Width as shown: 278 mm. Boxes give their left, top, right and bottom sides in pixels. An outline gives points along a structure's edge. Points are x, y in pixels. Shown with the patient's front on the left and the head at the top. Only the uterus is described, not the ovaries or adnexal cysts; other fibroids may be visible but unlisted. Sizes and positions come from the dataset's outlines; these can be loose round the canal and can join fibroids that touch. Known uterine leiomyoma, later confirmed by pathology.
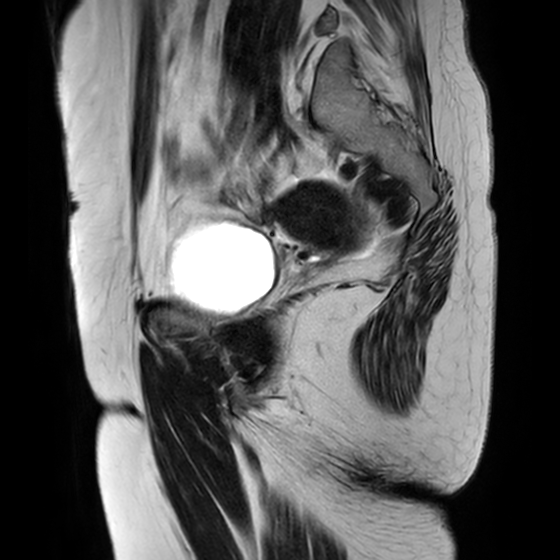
MRI of the pelvis, sagittal T2 slice, whole slice.
This image runs through a fibroid, away from the endometrium. A 43 x 34 mm fibroid is seen. On T2 it is hypointense relative to the myometrium.
[{"name": "fibroid", "at": "outline (306, 181) (334, 185) (350, 199) (354, 229) (342, 248) (322, 250) (302, 244) (272, 220) (273, 202)"}]